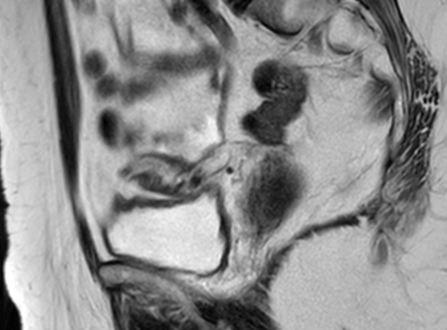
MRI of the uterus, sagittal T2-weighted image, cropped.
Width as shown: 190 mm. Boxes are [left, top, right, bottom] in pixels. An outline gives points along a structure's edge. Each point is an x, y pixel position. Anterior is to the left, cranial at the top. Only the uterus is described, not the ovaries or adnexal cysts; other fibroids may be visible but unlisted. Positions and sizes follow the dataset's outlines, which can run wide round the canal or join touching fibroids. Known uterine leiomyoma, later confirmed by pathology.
This image runs through fibroid tissue at the edge of the uterus. There is a 2.3 x 2.0 cm leiomyoma. It is larger on neighboring slices.
Leiomyoma: box [253, 170, 298, 220].